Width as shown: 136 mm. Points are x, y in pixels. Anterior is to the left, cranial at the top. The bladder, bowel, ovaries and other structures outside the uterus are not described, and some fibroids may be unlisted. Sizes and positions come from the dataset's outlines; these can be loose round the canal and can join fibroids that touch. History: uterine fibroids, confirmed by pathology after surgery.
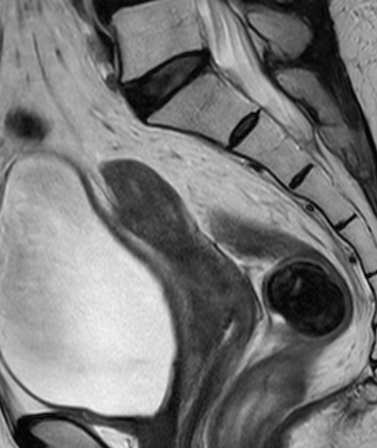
MRI of the pelvis, T2-weighted sagittal section.
The slice passes through the edge of the endometrial canal. A 2.0 x 1.5 cm intramural fibroid is seen at (151, 214). It is about isointense to the myometrium on T2.